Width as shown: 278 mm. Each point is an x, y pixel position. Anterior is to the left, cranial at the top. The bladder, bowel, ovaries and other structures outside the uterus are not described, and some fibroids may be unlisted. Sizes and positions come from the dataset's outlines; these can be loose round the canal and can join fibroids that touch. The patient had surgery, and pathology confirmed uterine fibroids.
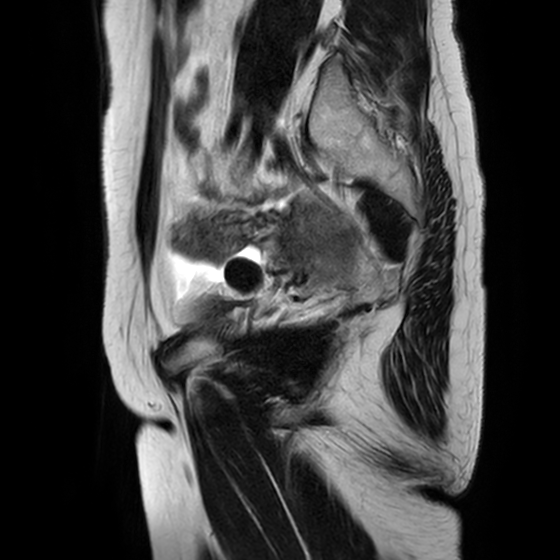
MRI of the uterus, T2-weighted sagittal image, whole slice.
The slice passes through the lateral part of the uterus, away from the endometrium. A myoma measures 52 x 42 mm. It is larger on neighboring slices. It is T2 isointense to the myometrium.
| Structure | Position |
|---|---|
| myometrium | (215, 237) |
| myoma | (317, 246) |